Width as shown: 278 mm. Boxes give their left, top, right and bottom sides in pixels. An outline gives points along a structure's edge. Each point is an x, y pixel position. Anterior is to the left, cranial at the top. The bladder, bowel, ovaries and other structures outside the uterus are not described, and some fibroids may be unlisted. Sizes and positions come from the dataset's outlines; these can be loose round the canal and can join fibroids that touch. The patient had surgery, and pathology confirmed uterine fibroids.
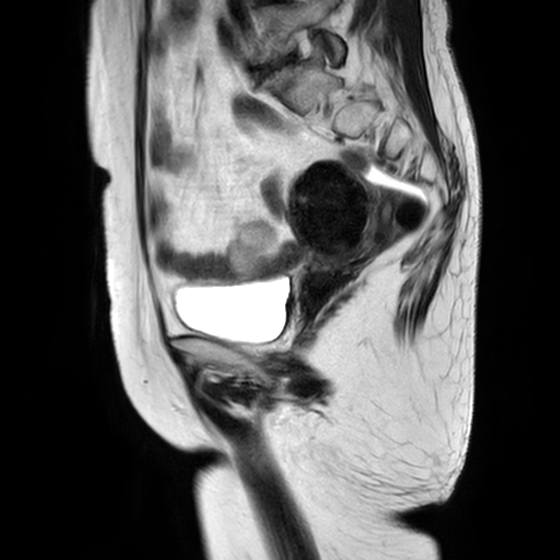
MRI of the uterus, sagittal T2 slice, full field of view.
The plane lies through the myometrium, at the margin of the endometrial canal. Three fibroids are recorded on this image. Fibroid 1 at (328, 205): 48 x 40 mm, low in the anterior body, near the isthmus, T2 hypointense to the myometrium. Fibroid 2 at (409, 215): 16 x 14 mm, in the posterior fundus, T2 hypointense to the myometrium. Fibroid 3 at (379, 237): 6 x 4 mm, in the posterior uterine body.